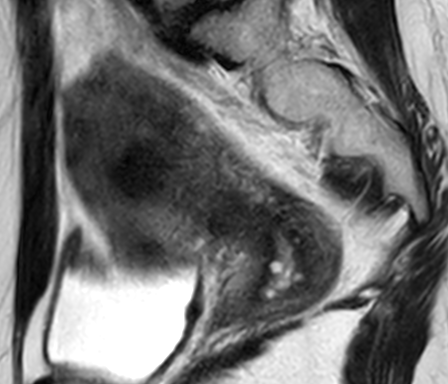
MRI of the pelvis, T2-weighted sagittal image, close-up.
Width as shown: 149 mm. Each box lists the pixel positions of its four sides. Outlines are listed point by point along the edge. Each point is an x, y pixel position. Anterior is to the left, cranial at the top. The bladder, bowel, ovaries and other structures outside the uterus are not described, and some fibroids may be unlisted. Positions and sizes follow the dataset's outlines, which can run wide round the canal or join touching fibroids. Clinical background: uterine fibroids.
The slice passes through the cervix and its canal but beside the endometrium. At least five leiomyomas are seen. Leiomyoma 1: 20 x 20 mm, T2 hypointense to the myometrium. Leiomyoma 2: 20 x 8 mm, intramural, T2 hypointense to the myometrium. Leiomyoma 3: 15 x 10 mm, T2 hypointense to the myometrium. Leiomyoma 4: 10 x 8 mm, intramural, T2 hypointense to the myometrium. Leiomyoma 5: 7 x 6 mm, intramural/subserosal. At least four nabothian cysts are seen, the largest 5 mm.
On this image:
- Uterus with any fibroids: box left=62, top=46, right=342, bottom=322
- Endocervical canal: box left=269, top=226, right=294, bottom=288
- Leiomyoma 1: box left=113, top=137, right=171, bottom=197
- Leiomyoma 2: box left=132, top=96, right=179, bottom=138
- Leiomyoma 3: box left=120, top=239, right=164, bottom=265
- Leiomyoma 4: box left=69, top=118, right=92, bottom=146
- Leiomyoma 5: box left=65, top=148, right=81, bottom=166
- Nabothian cyst 1: box left=272, top=262, right=281, bottom=272
- Nabothian cyst 2: box left=265, top=288, right=275, bottom=296
- Nabothian cyst 3: box left=295, top=273, right=300, bottom=279
- Nabothian cyst 4: box left=295, top=237, right=299, bottom=242